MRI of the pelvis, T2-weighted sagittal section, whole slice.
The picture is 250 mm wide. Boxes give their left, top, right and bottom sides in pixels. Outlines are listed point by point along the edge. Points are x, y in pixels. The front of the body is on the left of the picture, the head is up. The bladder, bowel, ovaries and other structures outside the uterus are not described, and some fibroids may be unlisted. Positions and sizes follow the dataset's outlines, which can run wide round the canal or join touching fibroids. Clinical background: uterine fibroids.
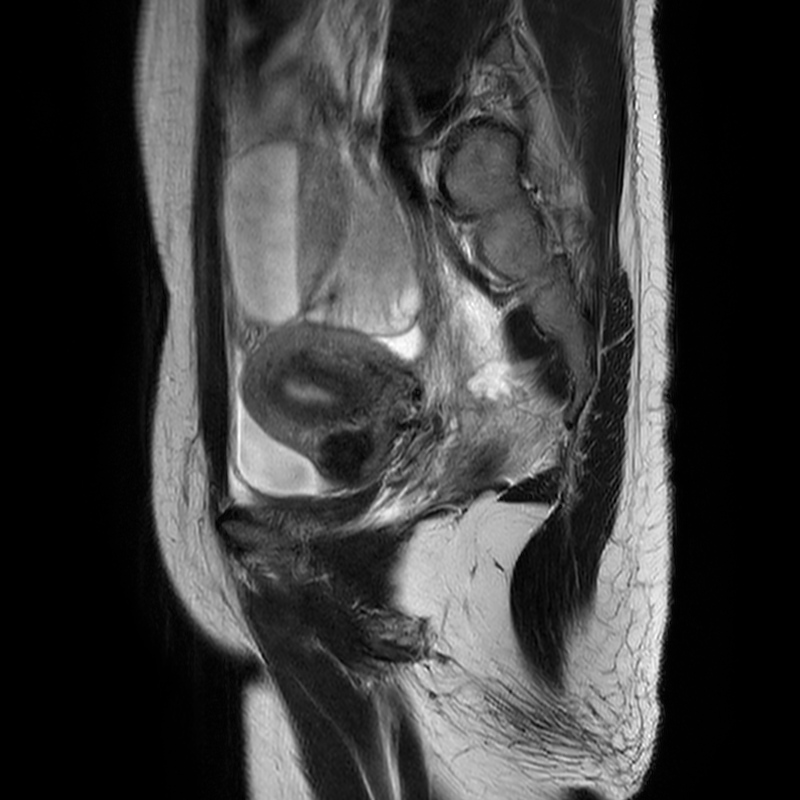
The slice passes through the endometrial canal. A 2.6 x 1.8 cm intramural fibroid is seen low in the anterior body, near the isthmus at (339, 456). It lies within the myometrium and reaches the serosal surface. It is T2 hypointense to the myometrium.